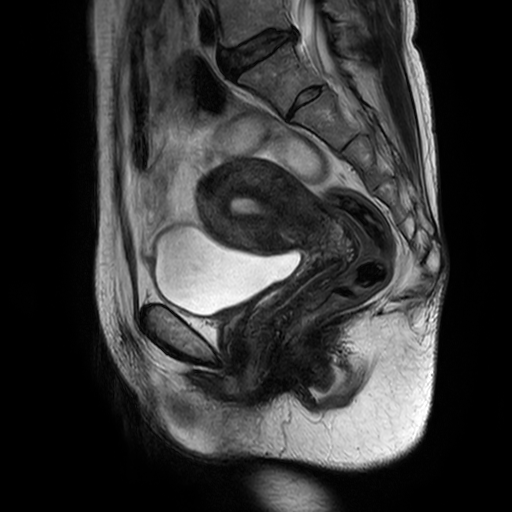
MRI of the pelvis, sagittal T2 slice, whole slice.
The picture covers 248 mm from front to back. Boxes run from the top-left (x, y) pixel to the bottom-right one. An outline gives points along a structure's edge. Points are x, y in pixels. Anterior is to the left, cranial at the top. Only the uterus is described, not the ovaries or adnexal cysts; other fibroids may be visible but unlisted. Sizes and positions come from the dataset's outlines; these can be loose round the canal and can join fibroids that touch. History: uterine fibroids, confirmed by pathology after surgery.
Level: through the body of the uterus and its endometrium. An intramural fibroid in the posterior uterine body measures 6 x 4 mm.
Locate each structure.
The whole uterus lies at outline 249,160 279,163 325,205 332,221 320,242 306,248 252,252 228,245 211,230 198,202 202,179 228,163.
The endometrial canal is seen at outline 237,196 247,196 256,200 262,205 263,213 261,214 253,211 241,213 232,212 230,204 232,199.
The fibroid is seen at box (277, 179) to (284, 190).